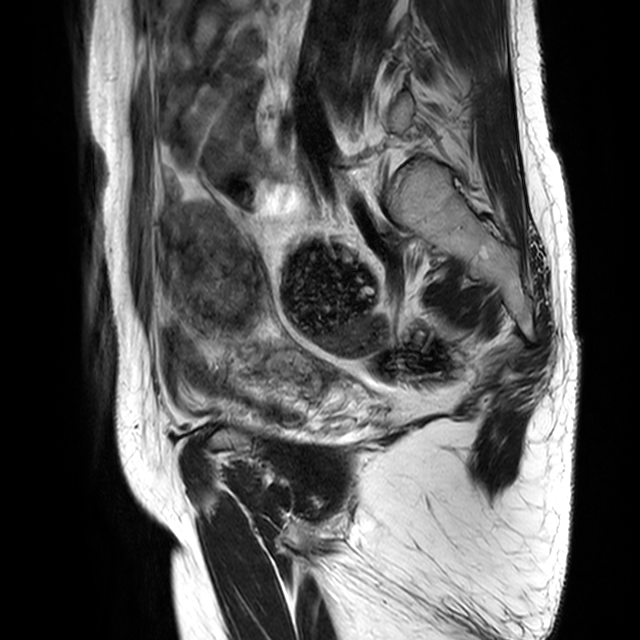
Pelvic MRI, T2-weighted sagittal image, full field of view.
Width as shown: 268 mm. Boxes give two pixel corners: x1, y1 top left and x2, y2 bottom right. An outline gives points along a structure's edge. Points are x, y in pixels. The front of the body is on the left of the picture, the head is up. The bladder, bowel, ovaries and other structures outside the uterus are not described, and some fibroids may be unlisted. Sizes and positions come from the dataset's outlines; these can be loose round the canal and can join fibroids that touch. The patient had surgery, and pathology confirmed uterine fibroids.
This image runs through the lateral part of the uterus.
The uterus (part 1) lies at outline 196,199 221,210 248,236 266,270 268,301 242,334 208,337 196,331 175,312 164,285 156,252 157,220 169,207.
The uterus (part 2) occupies outline 270,341 285,342 303,353 319,373 321,387 306,393 291,384 256,374 247,361 256,349.